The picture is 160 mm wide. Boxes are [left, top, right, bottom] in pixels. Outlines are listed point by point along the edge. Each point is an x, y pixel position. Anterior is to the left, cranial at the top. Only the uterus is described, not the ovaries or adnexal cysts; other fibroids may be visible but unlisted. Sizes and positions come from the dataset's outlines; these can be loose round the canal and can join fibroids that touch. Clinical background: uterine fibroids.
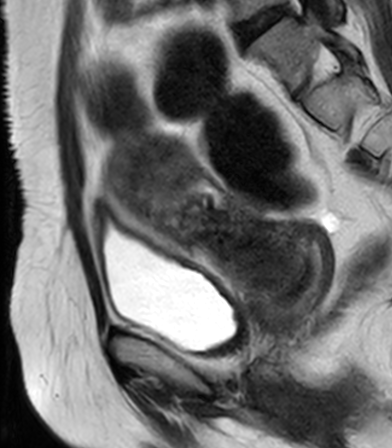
Pelvic MRI, sagittal T2-weighted image.
The slice passes through the lateral part of the uterus, away from the endometrium.
Positions:
- Uterus with any fibroids: outline 150,135 179,139 209,181 244,213 309,242 315,273 291,308 244,291 202,251 138,220 111,192 106,174 118,147